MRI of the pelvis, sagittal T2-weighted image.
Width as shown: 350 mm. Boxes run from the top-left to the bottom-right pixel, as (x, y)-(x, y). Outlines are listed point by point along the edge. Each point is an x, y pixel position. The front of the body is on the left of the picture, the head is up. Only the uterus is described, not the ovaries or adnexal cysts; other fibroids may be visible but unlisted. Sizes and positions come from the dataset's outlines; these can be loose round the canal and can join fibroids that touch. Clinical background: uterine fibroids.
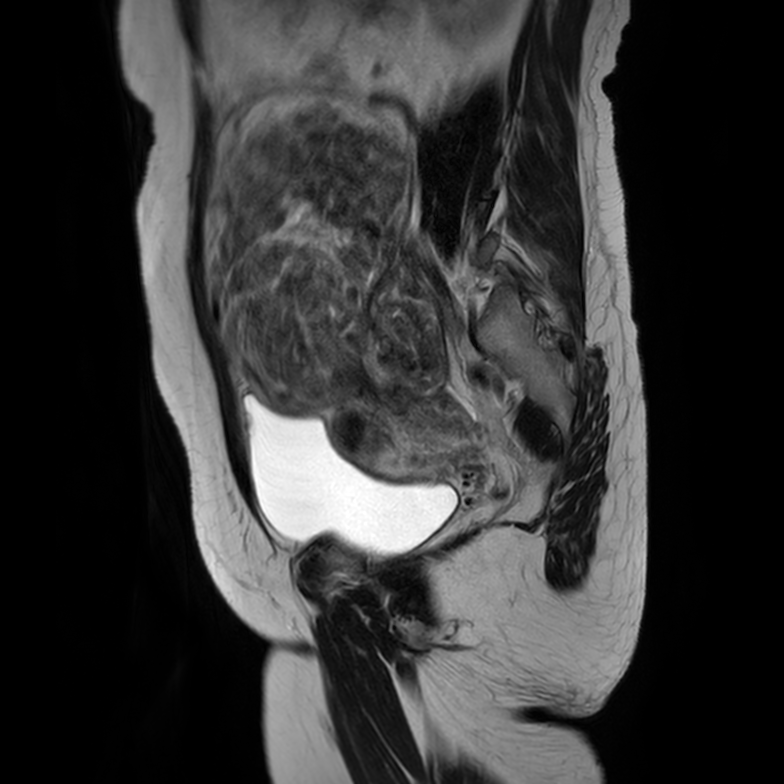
The slice passes through the lateral part of the uterus, away from the endometrium. Two leiomyomas are recorded on this image. Leiomyoma 1 at (310, 290): 157 x 129 mm, subserosal. Leiomyoma 2 at (356, 432): 30 x 20 mm, intramural/subserosal, T2 hypointense to the myometrium.